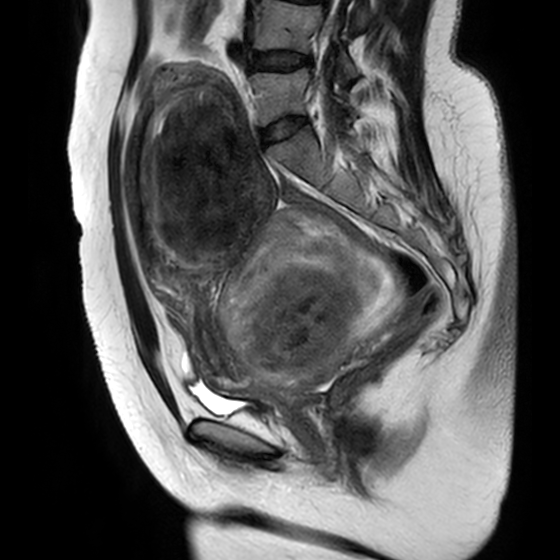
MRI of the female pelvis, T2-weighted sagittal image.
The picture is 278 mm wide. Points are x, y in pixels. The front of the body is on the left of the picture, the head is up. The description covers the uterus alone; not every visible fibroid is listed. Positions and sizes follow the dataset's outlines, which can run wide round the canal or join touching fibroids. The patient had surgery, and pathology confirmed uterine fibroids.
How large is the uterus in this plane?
In this plane the uterus measures 162 x 75 mm, fibroids included.
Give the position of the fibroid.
(210, 196).
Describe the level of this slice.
The plane lies through the endometrial and endocervical canals.
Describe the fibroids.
An 87 x 60 mm fibroid is seen. It is hypointense to the myometrium on T2.